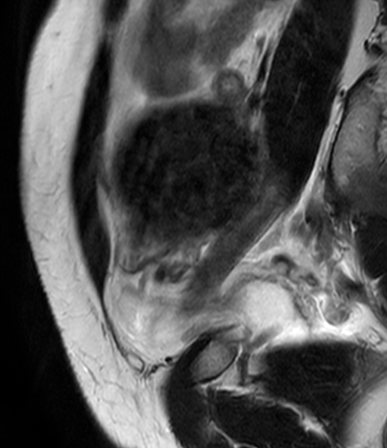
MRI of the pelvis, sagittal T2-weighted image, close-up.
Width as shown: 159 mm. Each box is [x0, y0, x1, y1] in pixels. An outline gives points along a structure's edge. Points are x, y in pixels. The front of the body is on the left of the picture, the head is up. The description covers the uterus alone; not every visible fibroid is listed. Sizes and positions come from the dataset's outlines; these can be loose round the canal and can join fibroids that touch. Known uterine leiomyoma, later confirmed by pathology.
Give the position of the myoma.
Box [118, 104, 257, 237].
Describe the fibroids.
There is a 6.0 x 5.8 cm myoma. It is larger on neighboring slices. It is hypointense to the myometrium on T2.
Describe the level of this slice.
Level: through a fibroid, away from the endometrium.